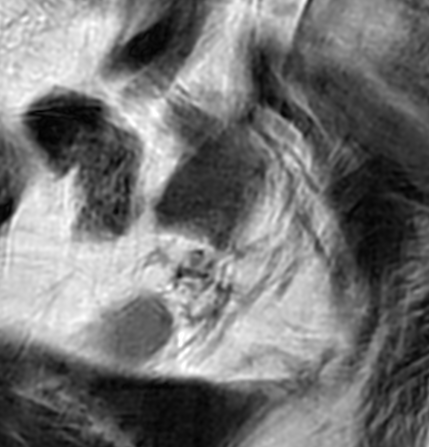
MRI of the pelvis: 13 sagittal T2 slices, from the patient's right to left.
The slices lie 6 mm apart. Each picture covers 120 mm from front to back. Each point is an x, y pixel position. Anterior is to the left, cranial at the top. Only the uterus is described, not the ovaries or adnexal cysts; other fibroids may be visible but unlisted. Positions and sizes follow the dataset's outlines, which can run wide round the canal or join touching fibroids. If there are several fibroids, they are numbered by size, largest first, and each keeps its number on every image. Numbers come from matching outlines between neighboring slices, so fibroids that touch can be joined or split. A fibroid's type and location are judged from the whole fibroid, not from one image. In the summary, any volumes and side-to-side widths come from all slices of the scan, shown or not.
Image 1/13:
This image runs through the right lateral part of the uterus.
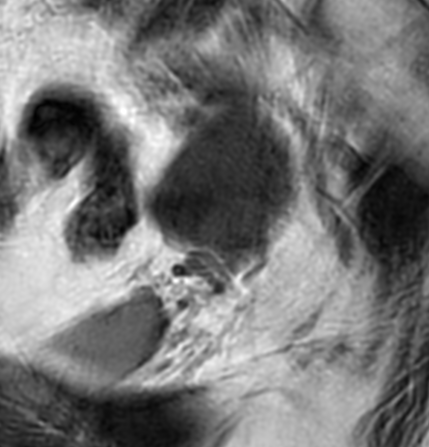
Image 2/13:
The slice passes through the right lateral part of the uterus. One fibroid is recorded on this image. Fibroid 2 at (182, 208): 1.7 x 1.2 cm, intramural, T2 hypointense to the myometrium.
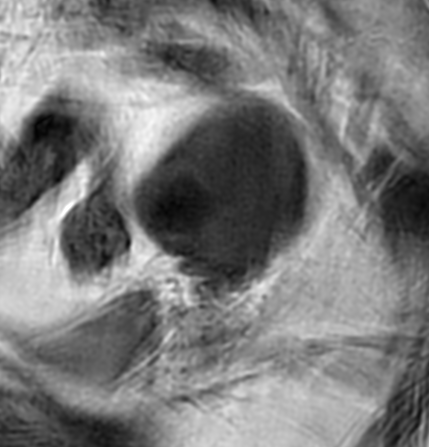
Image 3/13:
The slice passes through the right lateral part of the uterus, away from the endometrium. One fibroid is recorded on this image. Fibroid 2 at (182, 203): 2.0 x 1.5 cm, intramural, T2 hypointense to the myometrium.
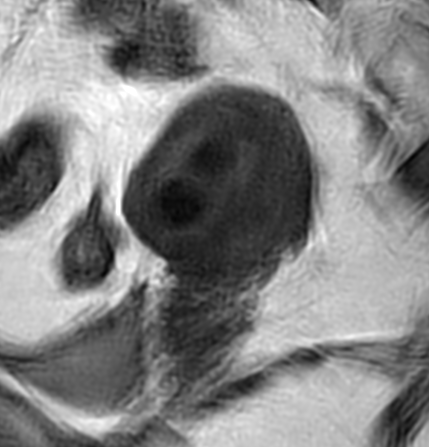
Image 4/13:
The slice passes through the myometrium beside the endometrial canal. This slice shows at least two fibroids. Fibroid 2 at (181, 201): 1.7 x 1.4 cm, intramural. Fibroid 3 at (217, 154): 1.4 x 1.1 cm, intramural. Both are hypointense to the myometrium on T2.
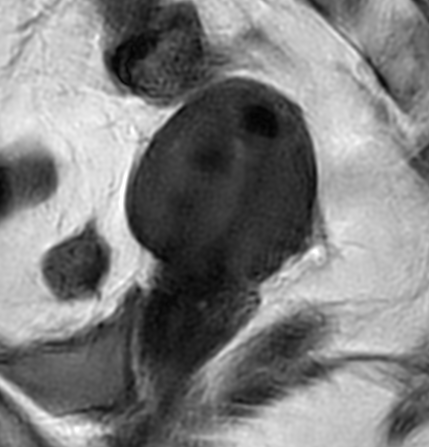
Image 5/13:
The plane lies through the edge of the endometrial canal. Three fibroids are recorded on this image. Fibroid 2 at (182, 203): 7 x 6 mm. Fibroid 3 at (207, 157): 1.0 x 0.9 cm, intramural, T2 hypointense to the myometrium. Fibroid 4 at (255, 118): 1.2 x 1.0 cm, intramural, T2 hypointense to the myometrium.
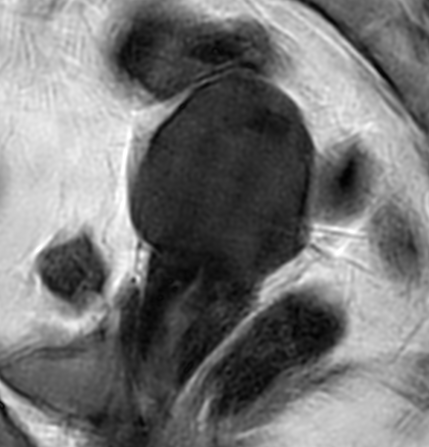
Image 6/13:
The slice passes through the cervix and its canal but beside the endometrium. One fibroid is recorded on this image. Fibroid 4 at (264, 122): 1.2 x 0.9 cm, intramural, T2 hypointense to the myometrium.
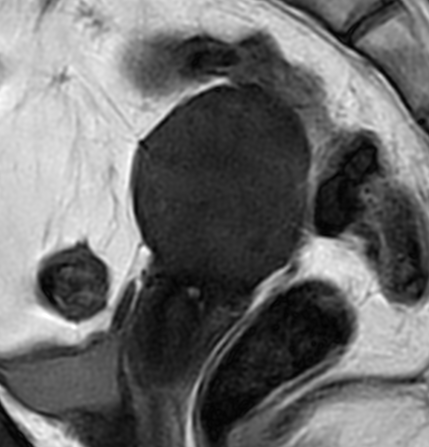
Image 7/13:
The slice passes through the myometrium beside the endometrial canal.
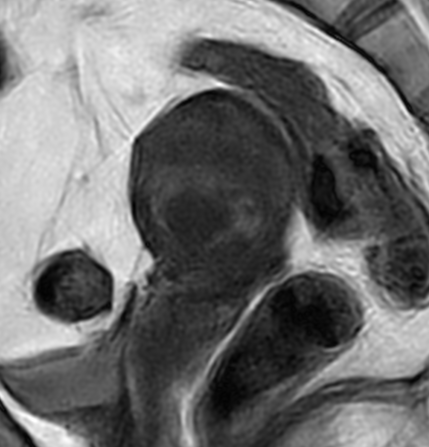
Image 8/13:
Level: through the left lateral part of the uterus. At least one fibroid is seen. Fibroid 1 at (194, 217): 1.9 x 1.5 cm, T2 hypointense to the myometrium.
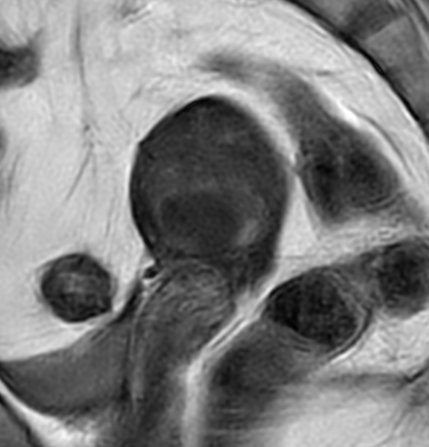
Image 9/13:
This image runs through the left lateral part of the uterus, away from the endometrium. At least one fibroid is seen. Fibroid 1 at (200, 220): 2.2 x 1.8 cm.
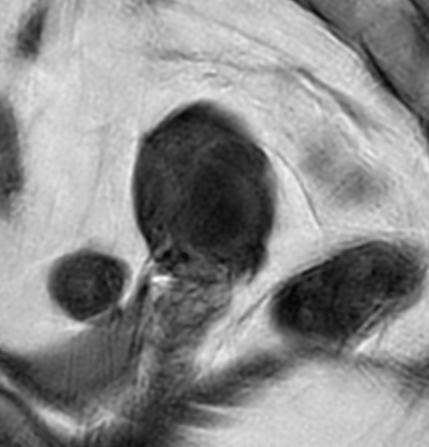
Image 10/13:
The slice passes through the left lateral part of the uterus. One fibroid is recorded on this image. Fibroid 1 at (216, 213): 2.4 x 1.9 cm, T2 hypointense to the myometrium.
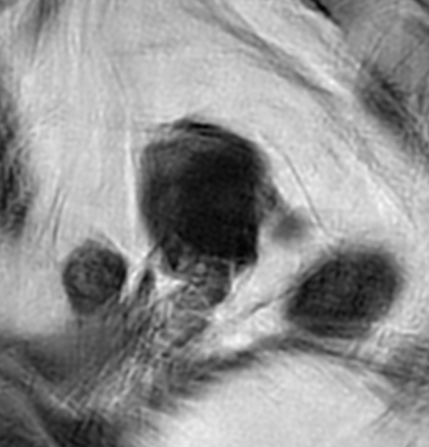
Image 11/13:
The plane lies through the left lateral part of the uterus, away from the endometrium. At least one fibroid is seen. Fibroid 1 at (219, 191): 3.5 x 2.7 cm, T2 hypointense to the myometrium.
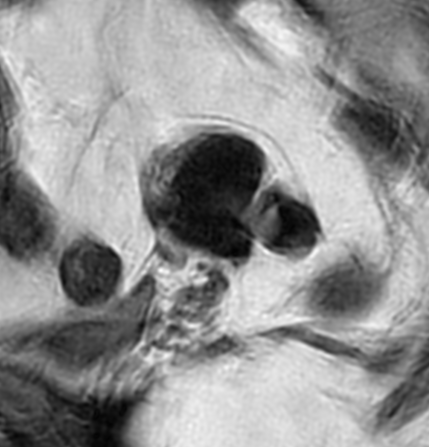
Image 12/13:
The plane lies through the left lateral part of the uterus, away from the endometrium. One fibroid is recorded on this image. Fibroid 1 at (216, 185): 3.5 x 2.9 cm, T2 hypointense to the myometrium.
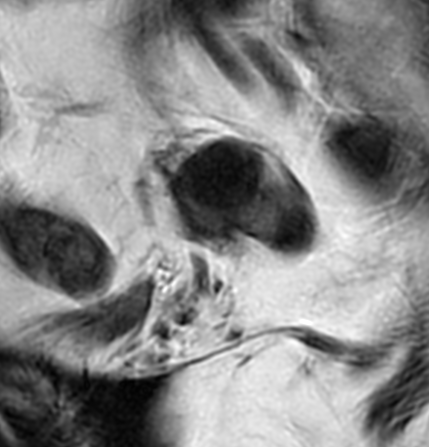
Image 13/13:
The slice passes through the left lateral part of the uterus, away from the endometrium. At least one fibroid is seen. Fibroid 1 at (220, 173): 2.0 x 1.8 cm, T2 hypointense to the myometrium. Fibroid 1 is larger on neighboring slices.
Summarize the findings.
- At least four fibroids are recorded.
- Fibroid 1, the largest (image 12): 3.5 x 2.9 x 3.6 cm, T2 hypointense to the myometrium.
- Fibroid 2 (image 3): 2.0 x 1.5 cm, intramural, T2 hypointense to the myometrium.
- Fibroid 3 (image 4): 1.4 x 1.1 cm, intramural, T2 hypointense to the myometrium.
- Total fibroid volume is about 19 mL.
- Pathology after surgery confirmed uterine fibroids.